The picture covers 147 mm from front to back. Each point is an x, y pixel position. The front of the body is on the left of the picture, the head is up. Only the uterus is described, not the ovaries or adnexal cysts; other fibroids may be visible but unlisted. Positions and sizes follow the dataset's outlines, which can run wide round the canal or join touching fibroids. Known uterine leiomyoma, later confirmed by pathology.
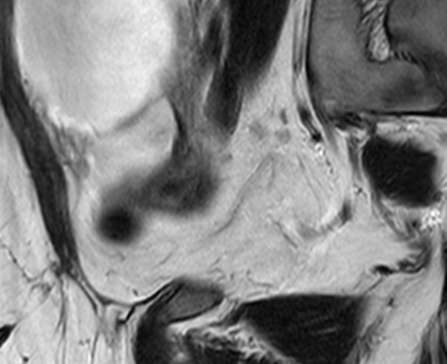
MRI of the uterus, T2-weighted sagittal image, cropped.
Level: through the lateral part of the uterus, away from the endometrium. A 1.2 x 1.1 cm fibroid is seen at (118, 227). It is hypointense to the myometrium on T2.